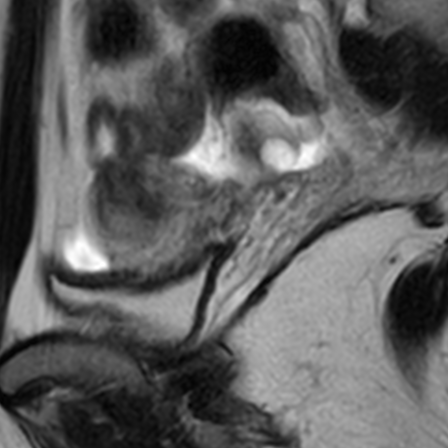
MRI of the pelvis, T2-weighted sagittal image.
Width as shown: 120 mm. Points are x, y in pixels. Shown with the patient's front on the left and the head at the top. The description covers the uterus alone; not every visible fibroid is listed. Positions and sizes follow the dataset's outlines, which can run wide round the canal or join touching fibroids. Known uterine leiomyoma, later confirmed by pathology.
Level: through the lateral part of the uterus.
Myometrium: (156, 217).